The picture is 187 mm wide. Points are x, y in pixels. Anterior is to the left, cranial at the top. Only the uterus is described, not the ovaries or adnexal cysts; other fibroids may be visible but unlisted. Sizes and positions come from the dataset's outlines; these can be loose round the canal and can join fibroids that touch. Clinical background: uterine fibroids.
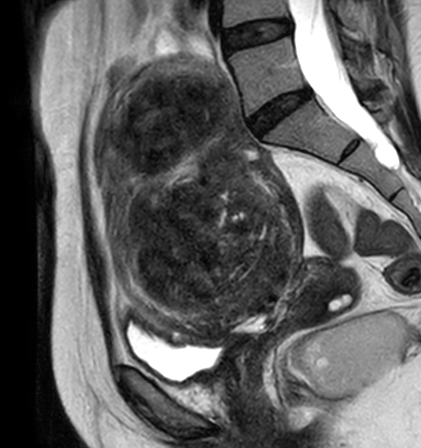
Pelvic MRI, sagittal T2 slice, close-up.
Level: through the lateral part of the uterus. Two fibroids are recorded on this image. Fibroid 1 at (192, 242): 62 x 58 mm. Fibroid 2 at (169, 116): 52 x 39 mm, T2 hypointense to the myometrium. At least two nabothian cysts are seen, the largest 6 mm.